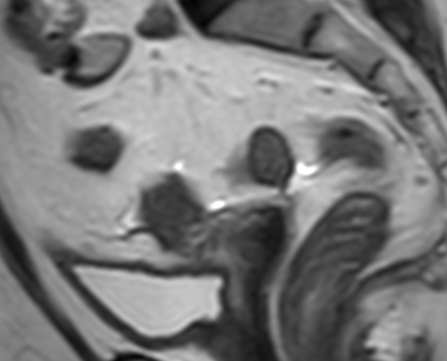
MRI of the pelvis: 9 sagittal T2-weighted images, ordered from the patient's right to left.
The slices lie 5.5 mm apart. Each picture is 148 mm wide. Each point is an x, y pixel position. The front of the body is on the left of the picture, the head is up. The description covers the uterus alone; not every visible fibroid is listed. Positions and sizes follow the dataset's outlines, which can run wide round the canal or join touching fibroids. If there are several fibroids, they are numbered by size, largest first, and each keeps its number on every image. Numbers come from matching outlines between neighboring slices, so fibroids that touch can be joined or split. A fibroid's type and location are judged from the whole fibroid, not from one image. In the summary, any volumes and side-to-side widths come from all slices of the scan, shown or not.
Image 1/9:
The plane lies through the right lateral part of the uterus, away from the endometrium.
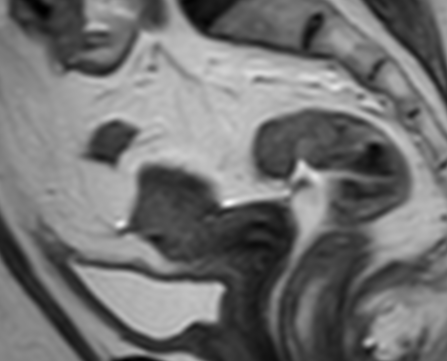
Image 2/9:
The plane lies through the cervix and its canal but beside the endometrium. One leiomyoma is recorded on this image. Leiomyoma 3 at (155, 214): 1.2 x 1.1 cm, intramural, in the anterior body.
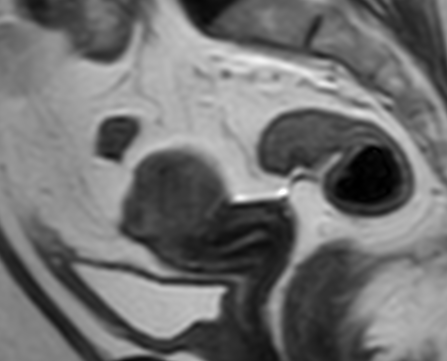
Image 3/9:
Level: through the endocervical canal, with the endometrium out of plane. One leiomyoma is recorded on this image. Leiomyoma 3 at (141, 219): 1.1 x 1.0 cm, intramural, in the anterior body.
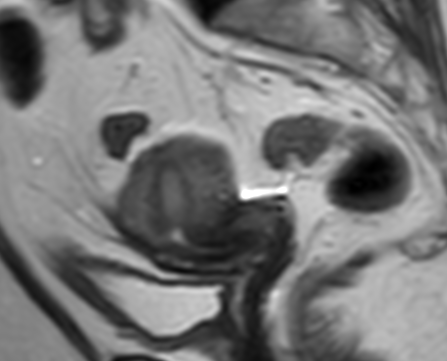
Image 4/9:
Level: through the endometrial canal. Two leiomyomas are recorded on this image. Leiomyoma 1 at (207, 157): 1.5 x 1.2 cm, intramural/subserosal, at the posterior fundus, T2 isointense to the myometrium. Leiomyoma 3 at (135, 212): 8 x 7 mm, intramural, in the anterior body.
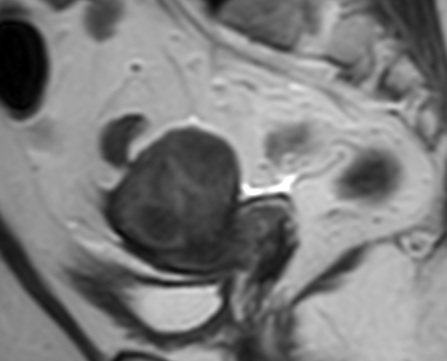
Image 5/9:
Level: through the myometrium, with the endometrium out of plane. At least two leiomyomas are seen. Leiomyoma 1 at (205, 160): 2.1 x 1.8 cm, intramural/subserosal, in the posterior fundus, T2 isointense to the myometrium. Leiomyoma 2 at (157, 221): 1.9 x 1.2 cm, intramural, in the anterior body.
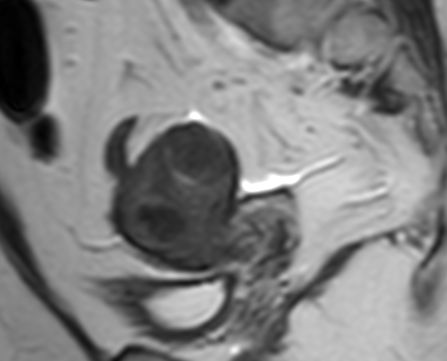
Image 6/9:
The slice passes through the left lateral part of the uterus, away from the endometrium. This slice shows at least two leiomyomas. Leiomyoma 1 at (196, 153): 2.3 x 2.0 cm, intramural/subserosal, in the posterior fundus, T2 isointense to the myometrium. Leiomyoma 2 at (157, 223): 2.1 x 1.7 cm, intramural, in the anterior body.
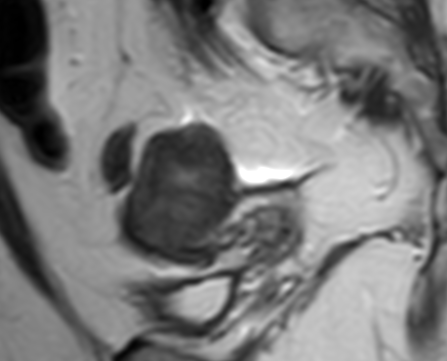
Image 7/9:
Level: through the left lateral part of the uterus. At least one leiomyoma is seen. Leiomyoma 1 at (196, 146): 1.8 x 1.6 cm, intramural/subserosal, at the posterior fundus, T2 isointense to the myometrium. Leiomyoma 1 bulges the serosal contour.
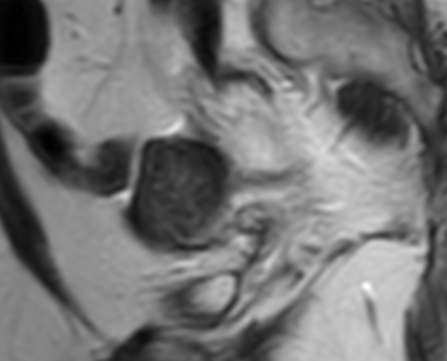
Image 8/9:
The slice passes through the left lateral part of the uterus.
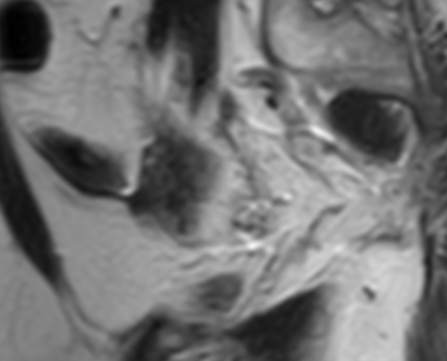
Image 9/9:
Level: through the left lateral part of the uterus.
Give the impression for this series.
- There are at least three leiomyomas.
- Leiomyoma 1, the largest (image 6): 2.3 x 2.0 x 2.2 cm, intramural/subserosal, in the posterior fundus, T2 isointense to the myometrium.
- Leiomyoma 2 (image 6): 2.1 x 1.7 cm, intramural, in the anterior body.
- Leiomyoma 3 (image 2): 1.2 x 1.1 cm, intramural, in the anterior uterine body.
- The leiomyomas together take up about 9 mL.
- The diagnosis of leiomyoma was confirmed by pathology.